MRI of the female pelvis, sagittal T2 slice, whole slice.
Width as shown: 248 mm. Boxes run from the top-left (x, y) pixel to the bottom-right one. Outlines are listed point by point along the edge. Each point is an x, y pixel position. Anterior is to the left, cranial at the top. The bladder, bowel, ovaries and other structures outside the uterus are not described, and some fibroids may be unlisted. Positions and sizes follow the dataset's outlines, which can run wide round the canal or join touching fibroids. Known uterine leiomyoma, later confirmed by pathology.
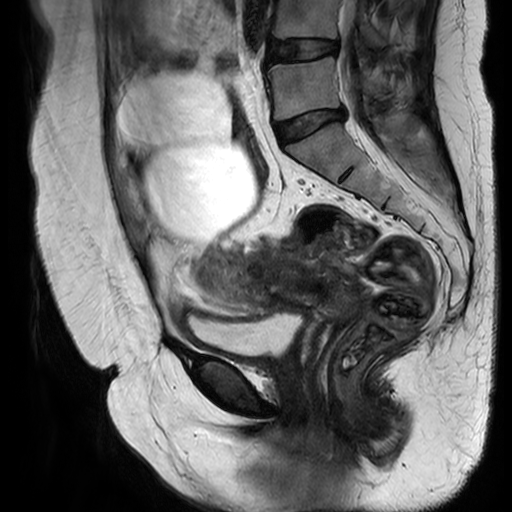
Findings: The slice passes through the myometrium, with the endometrium out of plane. There is a 9 x 8 mm intramural fibroid. On T2 it is hypointense relative to the myometrium.
Positions:
- Whole uterus: outline 225,250 280,250 311,260 356,283 363,299 338,321 326,320 305,305 279,301 246,306 222,300 202,289 195,266 210,252
- Fibroid: box (247, 262) to (263, 277)
Impression: Intramural uterine fibroid, 9 x 8 mm in this plane.